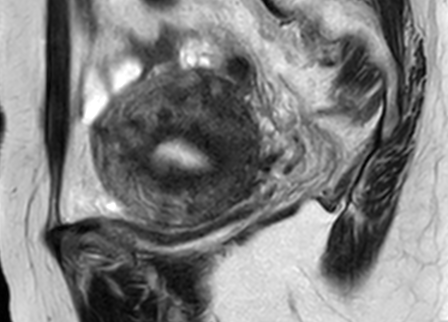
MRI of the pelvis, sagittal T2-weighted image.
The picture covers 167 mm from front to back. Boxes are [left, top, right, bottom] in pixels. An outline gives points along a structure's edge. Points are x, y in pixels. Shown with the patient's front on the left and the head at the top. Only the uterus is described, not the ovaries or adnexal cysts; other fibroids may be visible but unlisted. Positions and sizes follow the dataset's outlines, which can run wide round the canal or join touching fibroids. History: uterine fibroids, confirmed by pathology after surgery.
The slice passes through the endometrial canal. This slice shows at least eight myomas. Myoma 1: 8 x 7 mm, in the posterior body just below the fundus. Myoma 2: 7 x 6 mm, intramural, at the posterior fundus. Myoma 3: 7 x 6 mm, intramural, in the posterior body just below the fundus. Myoma 4: 7 x 5 mm, at the posterior fundus. Myoma 5: 6 x 6 mm, intramural, at the posterior fundus. Myoma 6: 5 x 4 mm, intramural, in the anterior body. Myoma 7: 4 x 4 mm, intramural, in the fundus. Myoma 8: 4 x 4 mm, intramural, in the posterior uterine body. This slice cuts myoma 1 off-center.
The uterus is seen at outline 185,75 220,76 248,97 266,138 263,180 216,221 191,227 124,204 99,174 93,148 97,118 115,96 145,82.
The endometrial canal lies at outline 174,138 187,141 204,156 210,168 184,168 172,163 168,171 160,171 153,163 151,154 162,142.
Myoma 1 lies at box [166, 82, 185, 100].
Myoma 2: box [130, 112, 144, 130].
Myoma 3 is seen at box [156, 107, 172, 122].
Myoma 4 lies at box [98, 127, 112, 143].
Myoma 5 is seen at box [120, 148, 134, 164].
Myoma 6 occupies box [190, 202, 200, 214].
Myoma 7 lies at box [102, 159, 111, 170].
Myoma 8 is seen at box [191, 121, 200, 130].